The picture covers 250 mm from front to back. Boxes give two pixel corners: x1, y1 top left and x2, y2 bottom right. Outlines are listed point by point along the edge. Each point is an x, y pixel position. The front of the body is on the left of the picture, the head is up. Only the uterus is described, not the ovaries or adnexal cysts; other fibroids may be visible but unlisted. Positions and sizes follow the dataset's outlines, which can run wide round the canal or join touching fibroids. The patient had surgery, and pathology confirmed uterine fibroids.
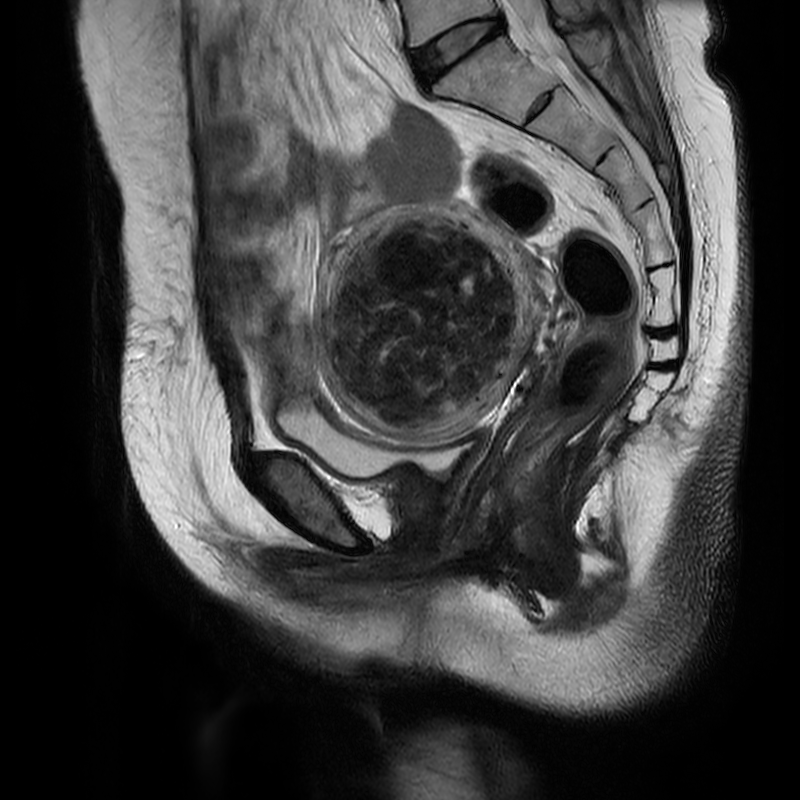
MRI of the uterus, sagittal T2-weighted image, whole slice.
The plane lies through the lateral part of the uterus. A 67 x 60 mm myoma is seen. On T2 it is hypointense relative to the myometrium.